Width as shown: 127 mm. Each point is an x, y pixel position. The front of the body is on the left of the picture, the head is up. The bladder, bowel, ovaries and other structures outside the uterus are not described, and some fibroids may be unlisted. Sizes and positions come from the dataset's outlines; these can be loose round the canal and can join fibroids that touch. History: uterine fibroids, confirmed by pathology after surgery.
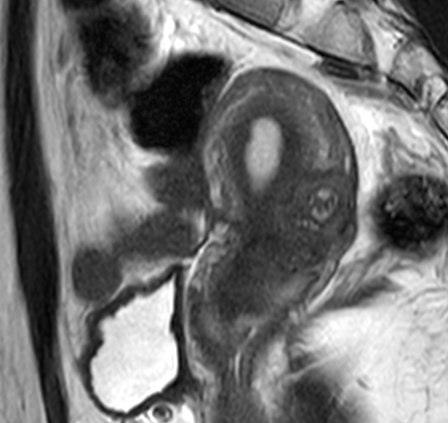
Pelvic MRI, T2-weighted sagittal section, cropped.
This image runs through the body of the uterus and its endometrium. A fibroid low in the posterior body, near the isthmus at (322, 200) measures 2.0 x 1.7 cm. It is T2 isointense to the myometrium.